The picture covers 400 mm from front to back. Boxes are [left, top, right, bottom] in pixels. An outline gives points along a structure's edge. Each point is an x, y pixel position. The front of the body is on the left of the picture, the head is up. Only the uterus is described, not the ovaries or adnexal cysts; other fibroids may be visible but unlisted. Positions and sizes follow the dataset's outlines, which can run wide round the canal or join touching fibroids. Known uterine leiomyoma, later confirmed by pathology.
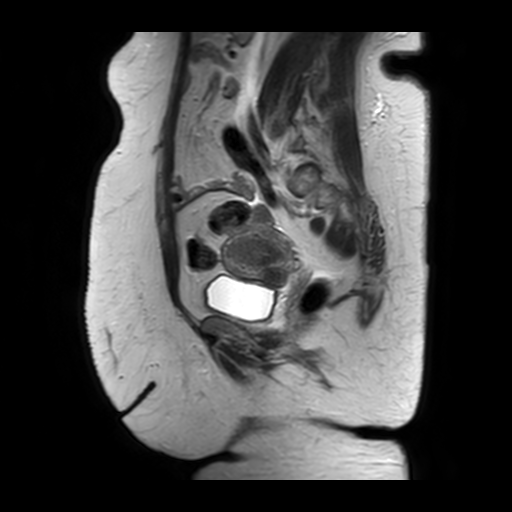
MRI of the uterus, T2-weighted sagittal image, whole slice.
The plane lies through the myometrium, at the margin of the endometrial canal. There is a 19 x 15 mm intramural/subserosal myoma at (277, 278). It bulges the serosal contour. It is hypointense to the myometrium on T2.